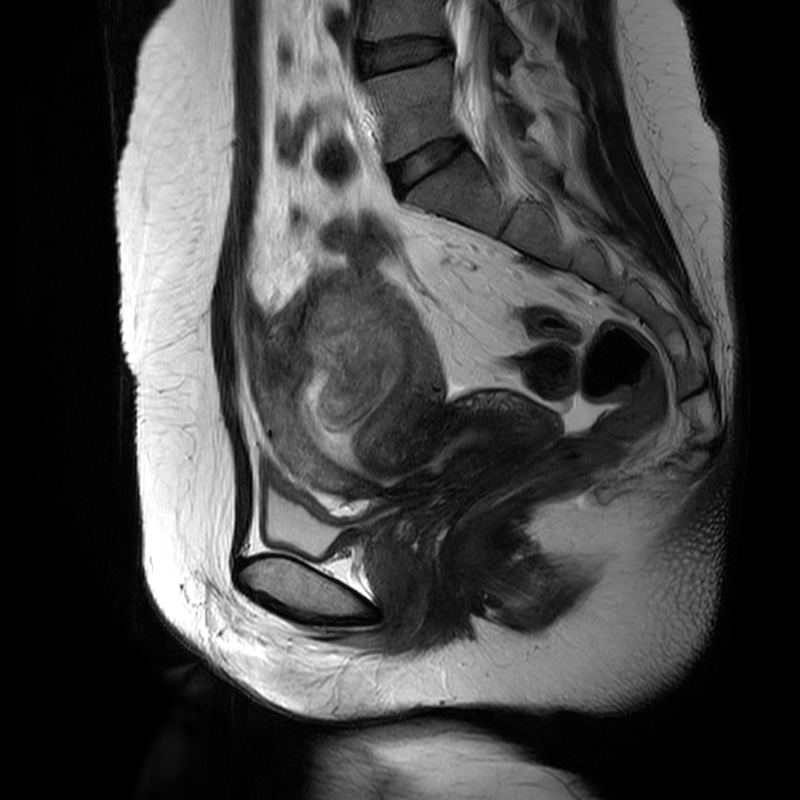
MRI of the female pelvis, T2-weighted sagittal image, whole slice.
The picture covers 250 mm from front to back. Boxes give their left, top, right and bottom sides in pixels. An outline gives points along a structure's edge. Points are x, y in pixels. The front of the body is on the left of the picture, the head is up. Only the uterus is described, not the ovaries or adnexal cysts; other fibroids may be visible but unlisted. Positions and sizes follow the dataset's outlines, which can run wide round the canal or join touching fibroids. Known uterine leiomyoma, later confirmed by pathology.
Findings: The slice passes through the endometrial canal. A submucosal myoma measures 4.2 x 3.1 cm. It is larger on neighboring slices. It has intermediate T2 signal.
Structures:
- Whole uterus: outline (346, 267) (386, 277) (407, 296) (440, 351) (448, 402) (465, 392) (514, 391) (554, 412) (557, 436) (473, 484) (362, 499) (310, 487) (280, 460) (260, 413) (258, 340) (271, 315) (314, 273)
- Endometrial and endocervical canal: outline (315, 364) (327, 376) (318, 411) (333, 430) (346, 428) (366, 412) (397, 377) (388, 395) (350, 441) (351, 453) (371, 476) (391, 478) (429, 464) (465, 431) (486, 430) (494, 436) (458, 446) (437, 469) (422, 468) (391, 485) (381, 485) (329, 457) (309, 431) (299, 395)
- Myoma: outline (332, 296) (348, 296) (383, 313) (395, 326) (401, 347) (400, 371) (382, 396) (346, 427) (334, 429) (319, 411) (326, 370) (303, 344) (314, 309)
Impression: Submucosal uterine myoma, 4.2 x 3.1 cm in this plane.